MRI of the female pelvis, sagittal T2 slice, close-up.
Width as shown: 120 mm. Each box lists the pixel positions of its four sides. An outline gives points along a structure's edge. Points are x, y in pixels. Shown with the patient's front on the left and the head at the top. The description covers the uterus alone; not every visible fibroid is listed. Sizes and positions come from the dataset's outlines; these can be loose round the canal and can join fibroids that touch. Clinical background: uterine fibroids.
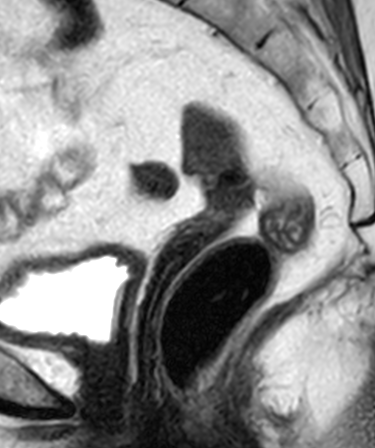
The slice passes through the lateral part of the uterus, away from the endometrium. An 8 x 5 mm intramural leiomyoma is seen at (227, 176).